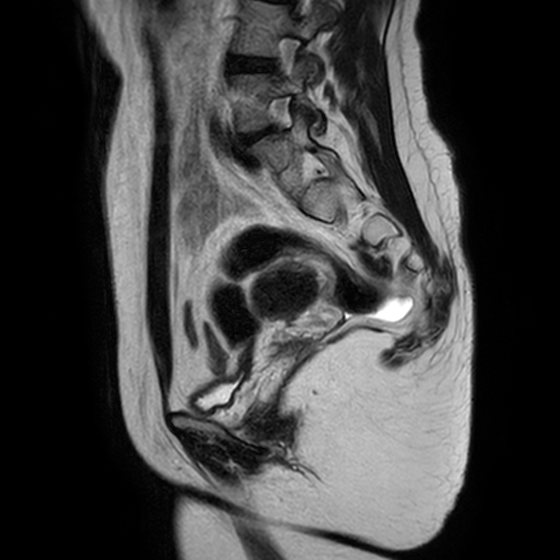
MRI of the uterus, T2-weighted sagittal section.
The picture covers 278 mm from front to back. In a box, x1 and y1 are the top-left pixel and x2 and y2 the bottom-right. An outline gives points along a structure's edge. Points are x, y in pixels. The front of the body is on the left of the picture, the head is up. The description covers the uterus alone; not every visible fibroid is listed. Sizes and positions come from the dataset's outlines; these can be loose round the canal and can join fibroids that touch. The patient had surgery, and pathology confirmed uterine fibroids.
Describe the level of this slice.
The slice passes through the lateral part of the uterus, away from the endometrium.
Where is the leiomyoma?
Box x1=254 y1=267 x2=317 y2=316.
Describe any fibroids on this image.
A 34 x 24 mm intramural/subserosal leiomyoma is seen. It lies mostly within the myometrium and has a subserosal part. It is hypointense to the myometrium on T2.